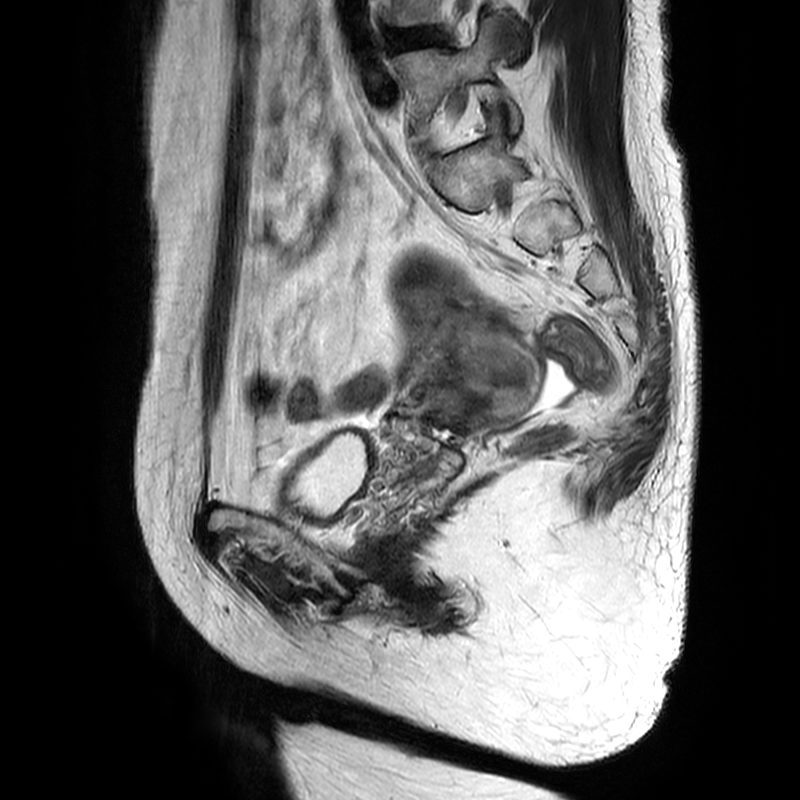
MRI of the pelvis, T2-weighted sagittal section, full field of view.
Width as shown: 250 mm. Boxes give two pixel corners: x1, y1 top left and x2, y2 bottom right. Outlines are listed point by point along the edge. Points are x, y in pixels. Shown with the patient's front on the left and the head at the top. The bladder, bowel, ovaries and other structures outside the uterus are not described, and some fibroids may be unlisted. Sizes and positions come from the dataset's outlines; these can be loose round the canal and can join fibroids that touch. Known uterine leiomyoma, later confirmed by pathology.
Level: through the lateral part of the uterus, away from the endometrium. A leiomyoma measures 12 x 7 mm. It is larger on neighboring slices. On T2 it is hypointense relative to the myometrium.
The whole uterus occupies box x1=384 y1=241 x2=543 y2=432.
Leiomyoma: box x1=399 y1=263 x2=433 y2=284.